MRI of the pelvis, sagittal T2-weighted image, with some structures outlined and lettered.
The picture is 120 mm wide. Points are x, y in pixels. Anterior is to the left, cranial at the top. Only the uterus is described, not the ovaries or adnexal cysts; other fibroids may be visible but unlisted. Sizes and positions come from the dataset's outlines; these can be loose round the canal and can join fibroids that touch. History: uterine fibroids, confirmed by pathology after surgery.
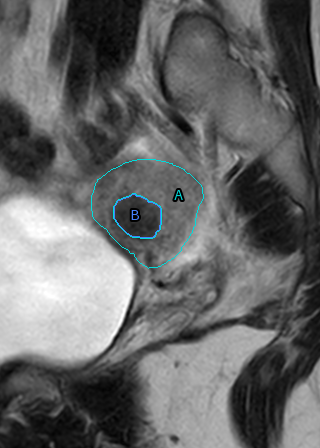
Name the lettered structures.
A: myometrium
B: leiomyoma
The slice passes through the lateral part of the uterus. A 1.9 x 1.6 cm intramural leiomyoma is seen at (135, 215). On T2 it is hypointense relative to the myometrium.